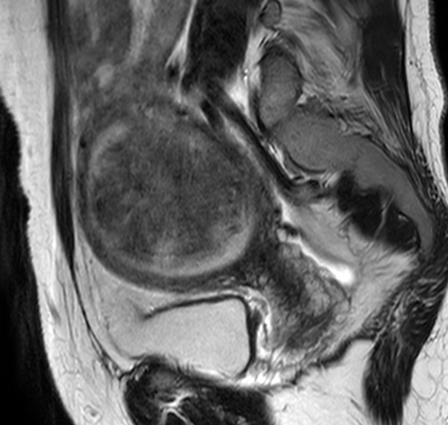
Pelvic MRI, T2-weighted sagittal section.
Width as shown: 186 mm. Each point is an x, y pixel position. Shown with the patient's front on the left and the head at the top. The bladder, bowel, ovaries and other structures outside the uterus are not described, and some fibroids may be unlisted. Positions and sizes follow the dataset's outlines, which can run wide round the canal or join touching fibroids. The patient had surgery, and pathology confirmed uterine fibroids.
The plane lies through the myometrium beside the endometrial canal. A fibroid measures 78 x 64 mm. It has heterogeneous T2 signal.
Cervical stroma: (299, 303).
The fibroid is seen at (162, 195).